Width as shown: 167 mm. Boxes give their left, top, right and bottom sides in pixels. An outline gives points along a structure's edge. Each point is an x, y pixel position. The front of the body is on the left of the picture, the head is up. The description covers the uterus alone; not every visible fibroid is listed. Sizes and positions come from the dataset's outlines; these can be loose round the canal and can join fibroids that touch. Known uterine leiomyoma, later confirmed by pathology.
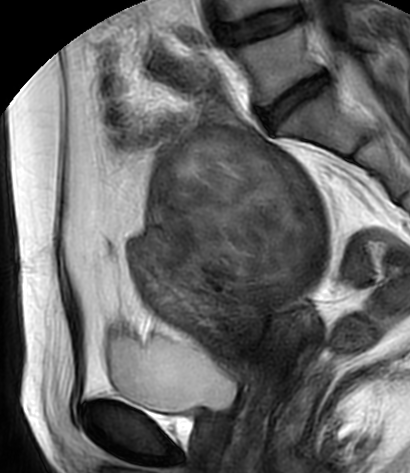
MRI of the pelvis, sagittal T2 slice.
Findings: Level: through the lateral part of the uterus. An intramural myoma measures 67 x 50 mm. It reaches the serosa.
Impression: Intramural uterine myoma, 67 x 50 mm in this plane.